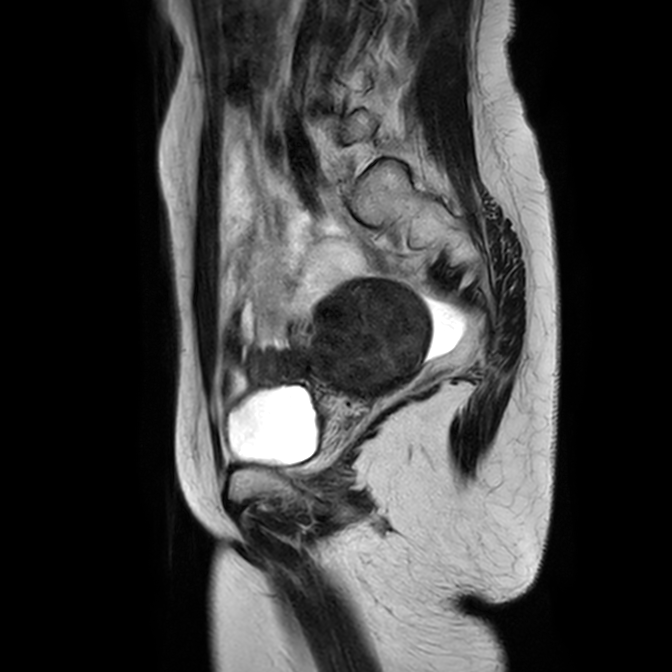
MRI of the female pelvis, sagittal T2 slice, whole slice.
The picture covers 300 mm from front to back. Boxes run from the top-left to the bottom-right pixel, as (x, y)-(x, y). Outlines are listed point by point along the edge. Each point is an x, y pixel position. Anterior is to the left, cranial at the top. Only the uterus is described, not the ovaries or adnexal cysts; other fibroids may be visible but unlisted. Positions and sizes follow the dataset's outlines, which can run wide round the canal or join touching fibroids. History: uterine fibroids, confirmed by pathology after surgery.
The plane lies through fibroid tissue at the edge of the uterus. There is a 57 x 54 mm fibroid.
The fibroid lies at outline (363, 277) (408, 285) (426, 302) (431, 316) (421, 368) (381, 394) (344, 390) (324, 377) (314, 358) (313, 303) (339, 284).